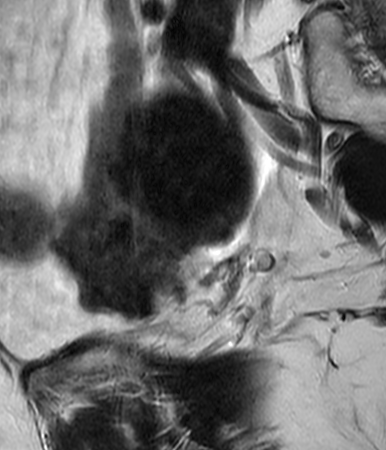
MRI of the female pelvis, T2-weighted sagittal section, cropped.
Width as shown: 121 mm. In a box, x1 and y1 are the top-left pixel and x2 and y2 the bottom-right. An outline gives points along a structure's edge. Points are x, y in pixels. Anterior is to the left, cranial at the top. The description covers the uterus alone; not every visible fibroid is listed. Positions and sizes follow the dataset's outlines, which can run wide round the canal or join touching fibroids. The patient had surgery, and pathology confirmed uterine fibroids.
Level: through the lateral part of the uterus, away from the endometrium. An intramural/subserosal fibroid measures 45 x 42 mm. It bulges the serosal contour. On T2 it is hypointense relative to the myometrium.
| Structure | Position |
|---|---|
| uterus with any fibroids | outline 165,94 198,98 239,134 251,168 248,212 224,244 194,246 178,259 185,302 158,293 148,317 84,305 80,279 49,244 103,179 127,113 |
| fibroid | outline 170,102 214,114 245,156 243,193 202,234 175,232 128,203 107,173 127,113 |